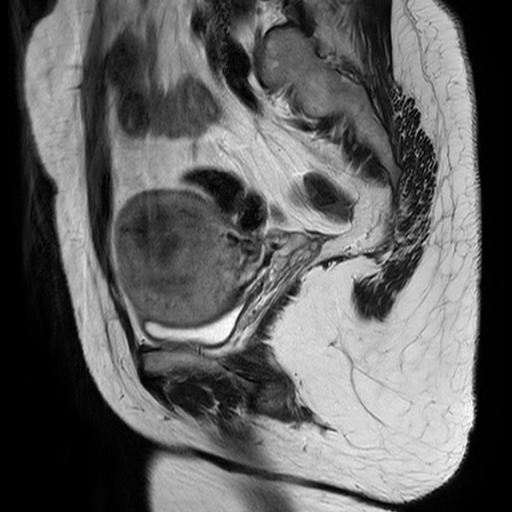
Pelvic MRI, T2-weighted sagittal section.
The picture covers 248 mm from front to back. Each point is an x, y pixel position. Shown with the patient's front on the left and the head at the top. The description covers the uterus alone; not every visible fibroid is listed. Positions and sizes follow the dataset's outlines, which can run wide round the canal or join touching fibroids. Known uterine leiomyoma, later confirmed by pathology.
Level: through the lateral part of the uterus. There is a 32 x 24 mm intramural myoma. This slice cuts it off-center. On T2 it is hypointense relative to the myometrium.
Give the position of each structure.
The myometrium lies at (219, 258).
The myoma lies at (153, 229).